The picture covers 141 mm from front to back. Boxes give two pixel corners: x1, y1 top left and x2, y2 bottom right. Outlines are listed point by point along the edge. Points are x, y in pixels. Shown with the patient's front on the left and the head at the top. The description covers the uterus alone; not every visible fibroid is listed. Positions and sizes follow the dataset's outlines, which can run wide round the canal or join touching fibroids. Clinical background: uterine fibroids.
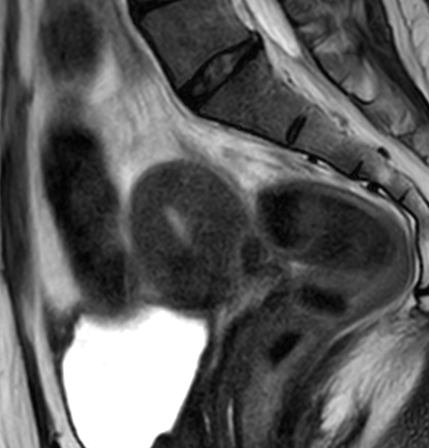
Pelvic MRI, T2-weighted sagittal section.
This image runs through the body of the uterus and its endometrium. There is a 12 x 9 mm fibroid. It is hypointense to the myometrium on T2.
The uterus with any fibroids lies at box x1=132 y1=161 x2=267 y2=305.
The endometrium lies at box x1=165 y1=206 x2=190 y2=243.
The fibroid lies at box x1=241 y1=238 x2=267 y2=273.